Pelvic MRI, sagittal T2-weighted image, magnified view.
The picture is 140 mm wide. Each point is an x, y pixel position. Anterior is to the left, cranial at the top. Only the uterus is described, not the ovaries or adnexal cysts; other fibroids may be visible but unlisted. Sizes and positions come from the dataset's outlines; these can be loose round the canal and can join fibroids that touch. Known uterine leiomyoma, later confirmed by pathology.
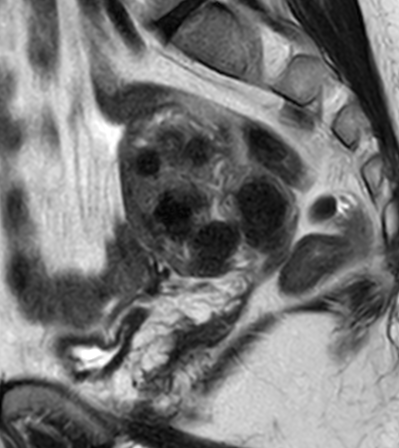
Level: through the myometrium, at the margin of the endometrial canal. This slice shows at least five myomas. Myoma 1: 2.7 x 2.0 cm, intramural, in the posterior uterine body. Myoma 2: 2.2 x 1.7 cm, intramural. Myoma 3: 2.0 x 1.8 cm, intramural, in the anterior body. Myoma 4: 1.2 x 1.1 cm, intramural, at the posterior fundus. Myoma 5: 1.1 x 0.9 cm, intramural, at the anterior fundus. All are hypointense to the myometrium on T2.
[{"name": "myometrium", "at": "(230, 167)"}, {"name": "endometrial canal", "at": "(169, 141)"}, {"name": "myoma 1", "at": "(264, 211)"}, {"name": "myoma 2", "at": "(210, 248)"}, {"name": "myoma 3", "at": "(177, 210)"}, {"name": "myoma 4", "at": "(199, 149)"}, {"name": "myoma 5", "at": "(148, 162)"}]